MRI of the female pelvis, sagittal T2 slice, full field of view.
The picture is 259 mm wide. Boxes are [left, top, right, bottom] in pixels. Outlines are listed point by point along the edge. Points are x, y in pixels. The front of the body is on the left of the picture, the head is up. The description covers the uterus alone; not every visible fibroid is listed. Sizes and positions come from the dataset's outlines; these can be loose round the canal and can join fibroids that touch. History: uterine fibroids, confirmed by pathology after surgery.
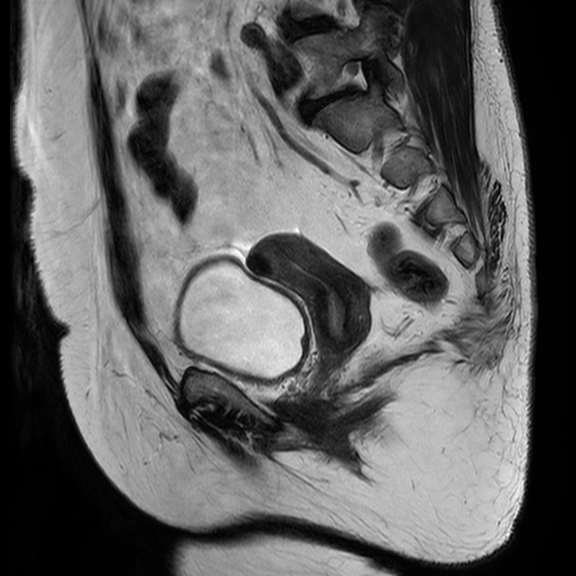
This image runs along the endocervical canal and up the endometrial canal. Anteverted uterus. Size of the uterus in this plane: 6.5 x 3.8 cm, fibroids included. There is a 1.4 x 0.9 cm intramural/subserosal fibroid in the anterior fundus at (258, 265). It is hypointense to the myometrium on T2.